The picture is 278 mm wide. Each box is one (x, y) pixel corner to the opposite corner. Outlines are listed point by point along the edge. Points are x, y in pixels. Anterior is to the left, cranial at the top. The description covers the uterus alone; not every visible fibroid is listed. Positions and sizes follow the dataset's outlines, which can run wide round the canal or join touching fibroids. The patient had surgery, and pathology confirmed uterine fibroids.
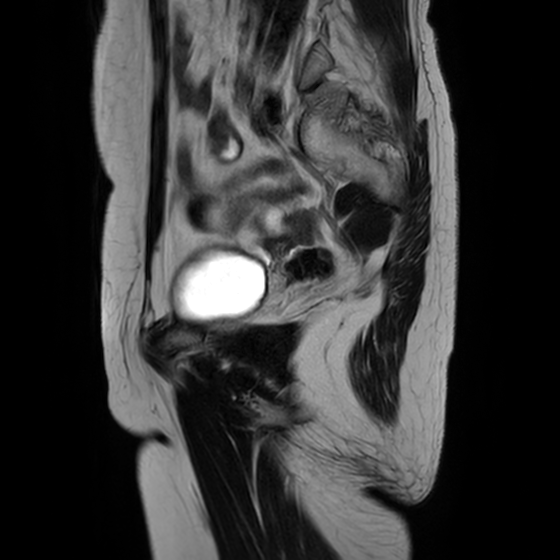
MRI of the female pelvis, sagittal T2 slice.
This image runs through fibroid tissue at the edge of the uterus. A fibroid at (274, 246) measures 1.0 x 0.7 cm. This slice cuts it off-center.